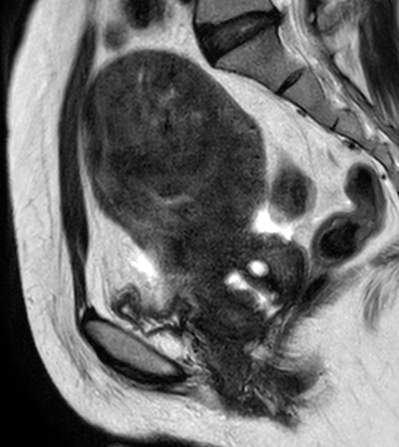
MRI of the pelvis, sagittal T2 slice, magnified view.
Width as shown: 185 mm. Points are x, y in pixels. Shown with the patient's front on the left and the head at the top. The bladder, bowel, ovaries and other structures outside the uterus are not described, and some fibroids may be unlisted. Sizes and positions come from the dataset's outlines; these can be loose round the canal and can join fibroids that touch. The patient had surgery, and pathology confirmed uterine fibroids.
Findings: The slice passes through the endocervical canal, with the endometrium out of plane. An intramural fibroid measures 8.1 x 6.4 cm. It is heterogeneous on T2, with areas of lower and higher signal. There is a nabothian cyst of 1.0 cm.
Positions:
- Myometrium: (225, 243)
- Endocervical canal: (263, 300)
- Fibroid: (164, 152)
- Nabothian cyst: (258, 269)
Impression: Intramural uterine fibroid, 8.1 x 6.4 cm in this plane.